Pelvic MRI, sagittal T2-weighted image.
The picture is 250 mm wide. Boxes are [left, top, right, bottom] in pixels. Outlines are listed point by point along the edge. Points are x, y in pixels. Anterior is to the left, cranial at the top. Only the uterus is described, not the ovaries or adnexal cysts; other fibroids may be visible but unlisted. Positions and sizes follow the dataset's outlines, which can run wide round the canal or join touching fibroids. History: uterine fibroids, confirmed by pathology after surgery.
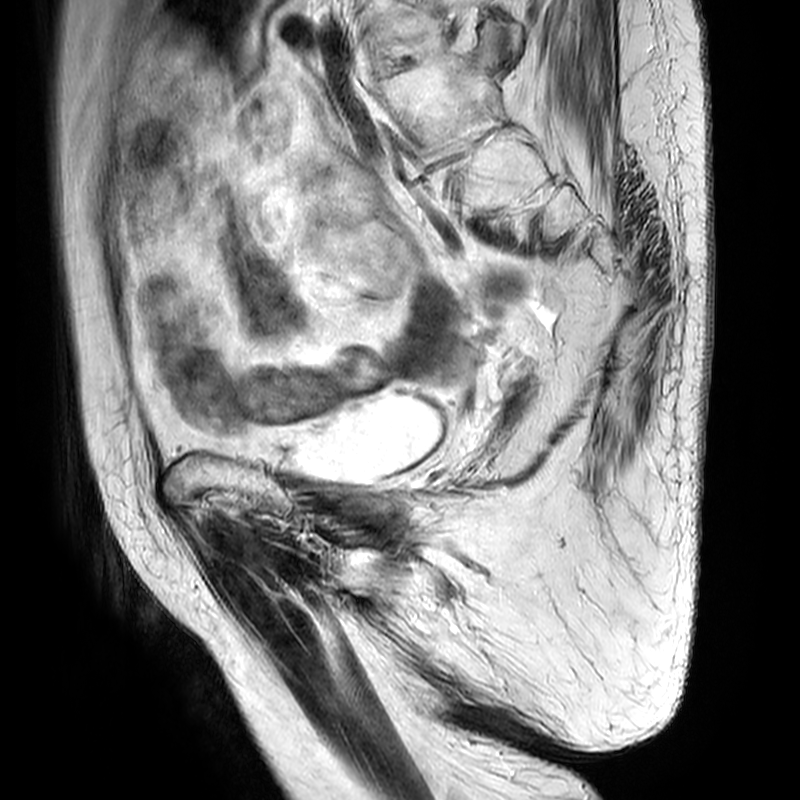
Level: through a fibroid, away from the endometrium. There is a 1.8 x 1.5 cm myoma. It is larger on neighboring slices.
[{"name": "myoma", "at": "box [483, 271, 530, 319]"}]